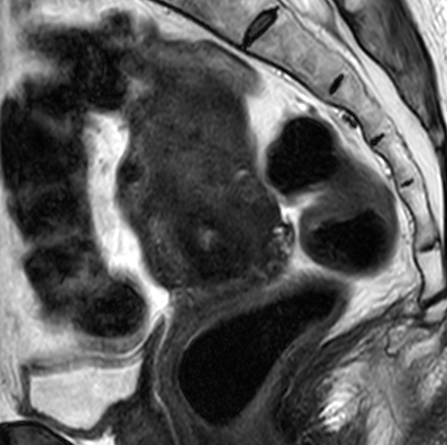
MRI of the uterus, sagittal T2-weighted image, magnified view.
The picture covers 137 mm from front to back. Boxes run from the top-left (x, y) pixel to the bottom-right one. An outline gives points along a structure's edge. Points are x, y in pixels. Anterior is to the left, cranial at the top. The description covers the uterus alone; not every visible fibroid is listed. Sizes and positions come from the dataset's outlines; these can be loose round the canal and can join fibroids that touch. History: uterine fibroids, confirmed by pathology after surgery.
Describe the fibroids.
Three myomas are recorded on this image. Myoma 1 at (204, 92): 30 x 12 mm. Myoma 2 at (263, 210): 11 x 9 mm, intramural/subserosal, T2 hypointense to the myometrium. Myoma 3 at (130, 169): 9 x 8 mm.
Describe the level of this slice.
The slice passes through the isthmus, with most of the endometrium out of plane.
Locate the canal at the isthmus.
Box (195, 216) to (224, 251).